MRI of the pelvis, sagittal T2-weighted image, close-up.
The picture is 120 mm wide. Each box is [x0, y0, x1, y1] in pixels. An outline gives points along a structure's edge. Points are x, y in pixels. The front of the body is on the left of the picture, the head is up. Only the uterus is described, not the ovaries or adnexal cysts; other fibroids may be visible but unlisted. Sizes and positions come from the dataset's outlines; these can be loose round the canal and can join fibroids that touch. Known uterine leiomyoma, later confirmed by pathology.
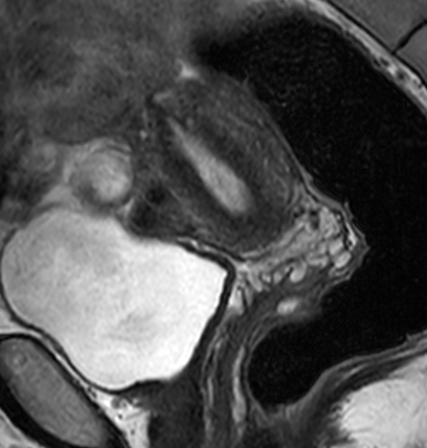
The slice passes through the endometrial canal. An 18 x 14 mm intramural/subserosal fibroid is seen in the anterior uterine body. It lies mostly within the myometrium and has a subserosal part. Endometrial thickness is about 8 mm here.
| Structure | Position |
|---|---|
| whole uterus | outline 207,76 250,95 305,186 300,221 255,247 142,233 131,223 136,140 148,102 171,85 |
| endometrial canal | outline 166,117 195,136 228,164 233,174 248,188 254,202 252,212 238,216 209,190 195,167 176,148 176,135 |
| fibroid | outline 152,185 166,188 178,200 192,219 190,229 166,224 140,228 133,223 135,205 |